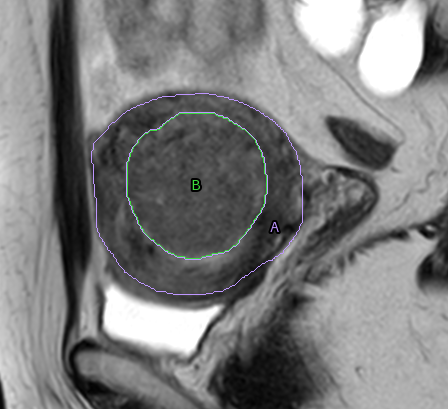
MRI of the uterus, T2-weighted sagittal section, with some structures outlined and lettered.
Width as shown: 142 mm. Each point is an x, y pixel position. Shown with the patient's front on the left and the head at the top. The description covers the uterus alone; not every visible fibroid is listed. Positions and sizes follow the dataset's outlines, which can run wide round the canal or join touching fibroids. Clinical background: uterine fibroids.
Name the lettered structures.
A: myometrium
B: fibroid
Level: through the lateral part of the uterus, away from the endometrium. A 4.7 x 4.5 cm fibroid is seen. It is T2 isointense to the myometrium.